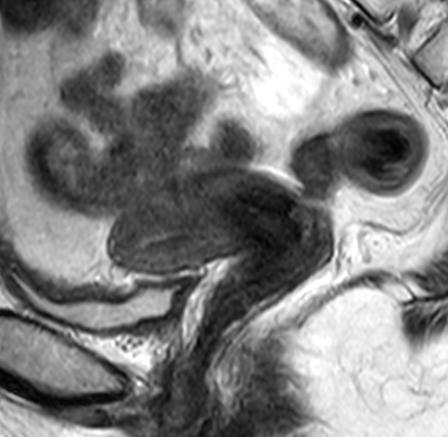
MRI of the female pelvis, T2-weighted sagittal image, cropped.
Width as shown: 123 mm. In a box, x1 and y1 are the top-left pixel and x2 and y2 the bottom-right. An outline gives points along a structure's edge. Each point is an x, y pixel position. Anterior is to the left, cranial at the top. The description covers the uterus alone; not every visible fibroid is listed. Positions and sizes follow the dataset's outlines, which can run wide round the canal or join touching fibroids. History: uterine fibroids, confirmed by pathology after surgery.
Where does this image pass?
The slice passes through the myometrium, at the margin of the endometrial canal.
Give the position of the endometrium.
Outline 165,233 172,233 172,235 168,239 165,239 163,241 156,241 154,242 149,242 143,246 136,246 140,241 147,237 163,235.